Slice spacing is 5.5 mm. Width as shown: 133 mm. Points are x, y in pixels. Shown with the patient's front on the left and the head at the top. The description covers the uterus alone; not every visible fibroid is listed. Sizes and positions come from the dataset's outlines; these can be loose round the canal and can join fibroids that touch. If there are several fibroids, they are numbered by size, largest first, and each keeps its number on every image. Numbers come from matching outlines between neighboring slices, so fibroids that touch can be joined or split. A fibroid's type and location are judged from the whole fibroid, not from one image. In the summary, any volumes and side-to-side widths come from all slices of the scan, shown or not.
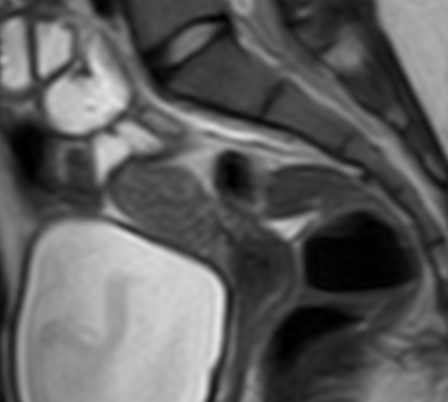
MRI of the uterus: 7 sagittal T2-weighted images, ordered from the patient's left to right.
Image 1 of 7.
This image runs through the myometrium beside the endometrial canal.
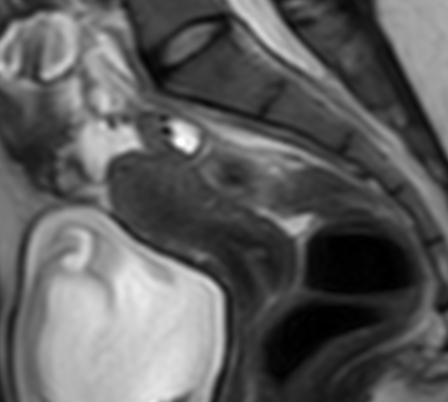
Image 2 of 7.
Level: through the cervix and its canal but beside the endometrium. One leiomyoma is recorded on this image. Leiomyoma 2 at (122, 168): 4 x 3 mm.
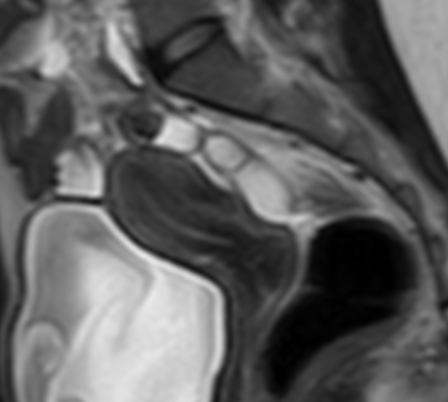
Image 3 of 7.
The slice passes along the endocervical canal and up the endometrial canal. At least one leiomyoma is seen. Leiomyoma 1 at (198, 196): 9 x 4 mm, in the posterior uterine body. Leiomyoma 1 is larger on neighboring slices.
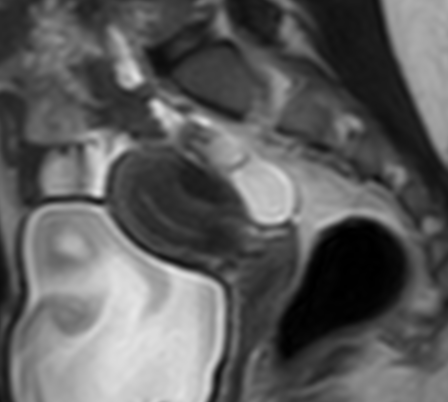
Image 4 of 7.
The slice passes through the endometrial canal. One leiomyoma is recorded on this image. Leiomyoma 1 at (193, 181): 15 x 9 mm, intramural, in the posterior body, T2 hypointense to the myometrium.
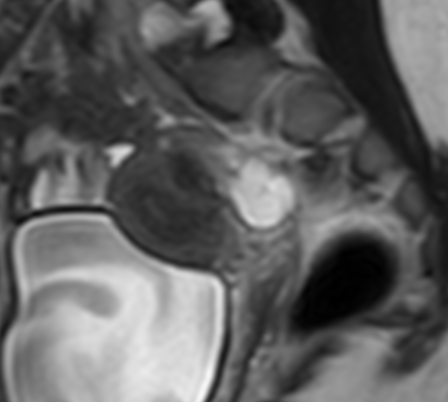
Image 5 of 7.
The plane lies through the myometrium, at the margin of the endometrial canal. At least one leiomyoma is seen. Leiomyoma 1 at (186, 178): 12 x 8 mm, intramural, in the posterior body, T2 hypointense to the myometrium.
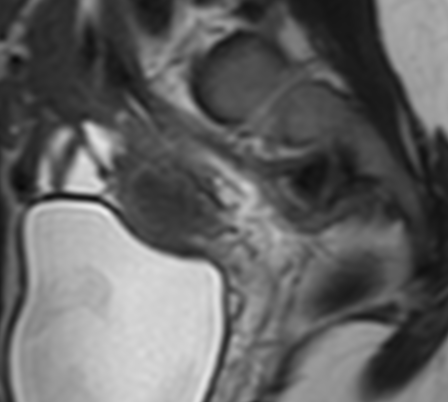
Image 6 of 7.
The slice passes through the right lateral part of the uterus, away from the endometrium.
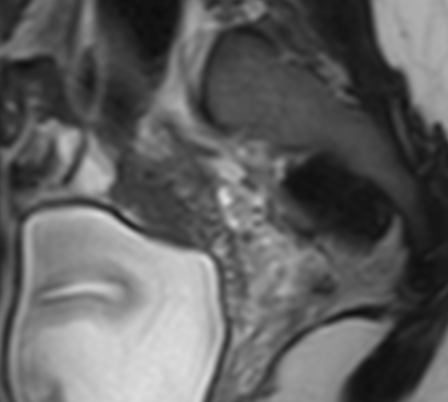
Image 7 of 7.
The plane lies through the right lateral part of the uterus.
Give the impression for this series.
The uterus is anteverted. The uterus measures 61 x 36 mm on its largest sagittal section. At least two leiomyomas are recorded. Leiomyoma 1, the largest (image 4): 15 x 9 mm, intramural, in the posterior uterine body, T2 hypointense to the myometrium. Leiomyoma 2 (image 2): 4 x 3 mm. The diagnosis of leiomyoma was confirmed by pathology.